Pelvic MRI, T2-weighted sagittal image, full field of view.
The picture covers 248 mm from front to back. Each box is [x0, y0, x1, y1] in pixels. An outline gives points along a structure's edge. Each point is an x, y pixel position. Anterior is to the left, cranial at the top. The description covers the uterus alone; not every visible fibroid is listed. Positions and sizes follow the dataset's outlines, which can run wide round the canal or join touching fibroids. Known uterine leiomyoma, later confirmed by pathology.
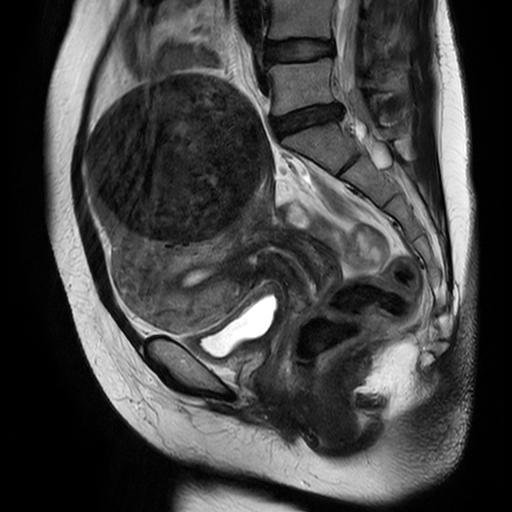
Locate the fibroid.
Box [87, 74, 270, 242].
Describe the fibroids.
There is an 8.9 x 8.3 cm fibroid. It is hypointense to the myometrium on T2.
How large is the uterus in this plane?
In this plane the uterus measures 13.7 x 11.9 cm, fibroids included.
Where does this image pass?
The plane lies along the endocervical canal and up the endometrial canal.